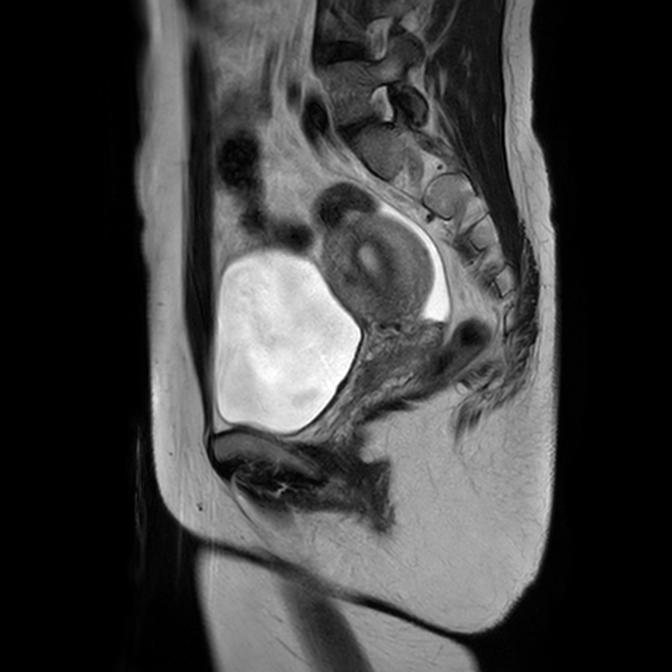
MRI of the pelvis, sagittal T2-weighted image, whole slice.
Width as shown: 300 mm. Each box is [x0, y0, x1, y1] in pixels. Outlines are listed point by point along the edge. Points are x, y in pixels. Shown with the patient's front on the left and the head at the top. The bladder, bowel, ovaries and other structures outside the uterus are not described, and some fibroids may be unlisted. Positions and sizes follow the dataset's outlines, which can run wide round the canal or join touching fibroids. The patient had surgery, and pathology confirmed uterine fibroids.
This image runs through the endometrial canal. An intramural fibroid in the anterior uterine body measures 6 x 3 mm. It lies 6 mm from the endometrium.
[{"name": "uterus", "at": "box [323, 212, 434, 321]"}, {"name": "endometrial canal", "at": "box [359, 245, 377, 276]"}, {"name": "fibroid", "at": "box [345, 275, 356, 283]"}]